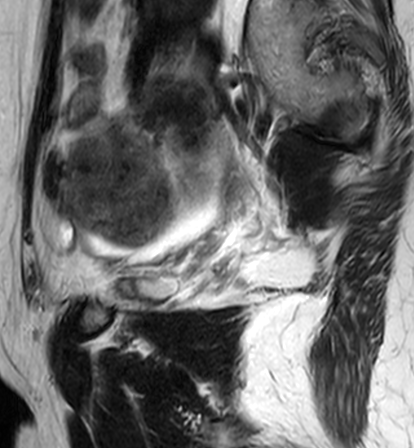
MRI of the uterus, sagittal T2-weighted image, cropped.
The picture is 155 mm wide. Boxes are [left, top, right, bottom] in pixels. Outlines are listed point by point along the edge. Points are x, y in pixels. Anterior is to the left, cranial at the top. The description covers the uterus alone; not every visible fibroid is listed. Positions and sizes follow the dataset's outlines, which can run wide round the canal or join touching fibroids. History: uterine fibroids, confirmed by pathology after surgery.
Level: through the lateral part of the uterus, away from the endometrium. This slice shows at least two fibroids. Fibroid 1: 4.2 x 3.2 cm. Fibroid 2: 2.8 x 2.5 cm. Both are hypointense to the myometrium on T2.
[{"name": "uterus with any fibroids", "at": "box [47, 76, 229, 243]"}, {"name": "fibroid 1", "at": "box [61, 156, 164, 234]"}, {"name": "fibroid 2", "at": "box [136, 81, 206, 146]"}]